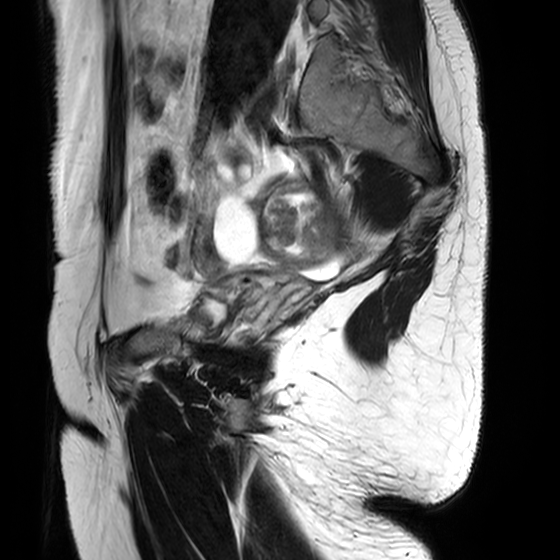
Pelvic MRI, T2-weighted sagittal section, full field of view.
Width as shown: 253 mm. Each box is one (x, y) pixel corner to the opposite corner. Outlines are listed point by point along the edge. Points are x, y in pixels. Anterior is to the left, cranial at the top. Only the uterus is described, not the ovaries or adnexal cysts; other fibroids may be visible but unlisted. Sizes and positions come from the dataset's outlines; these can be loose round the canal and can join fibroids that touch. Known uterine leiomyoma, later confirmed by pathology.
Level: through the lateral part of the uterus, away from the endometrium. There is a 3.8 x 3.1 cm fibroid. This slice cuts it off-center. It has heterogeneous T2 signal.